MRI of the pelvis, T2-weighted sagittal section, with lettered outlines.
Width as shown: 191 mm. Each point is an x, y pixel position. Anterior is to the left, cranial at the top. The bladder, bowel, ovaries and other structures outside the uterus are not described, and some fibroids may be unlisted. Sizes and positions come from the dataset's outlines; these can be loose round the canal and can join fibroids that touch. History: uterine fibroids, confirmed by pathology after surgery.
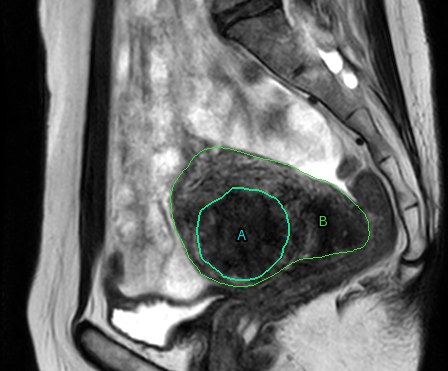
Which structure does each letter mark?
A: fibroid
B: myometrium
The plane lies through the lateral part of the uterus. An intramural fibroid measures 4.1 x 3.9 cm. It lies within the myometrium and reaches the serosal surface. On T2 it is hypointense relative to the myometrium.